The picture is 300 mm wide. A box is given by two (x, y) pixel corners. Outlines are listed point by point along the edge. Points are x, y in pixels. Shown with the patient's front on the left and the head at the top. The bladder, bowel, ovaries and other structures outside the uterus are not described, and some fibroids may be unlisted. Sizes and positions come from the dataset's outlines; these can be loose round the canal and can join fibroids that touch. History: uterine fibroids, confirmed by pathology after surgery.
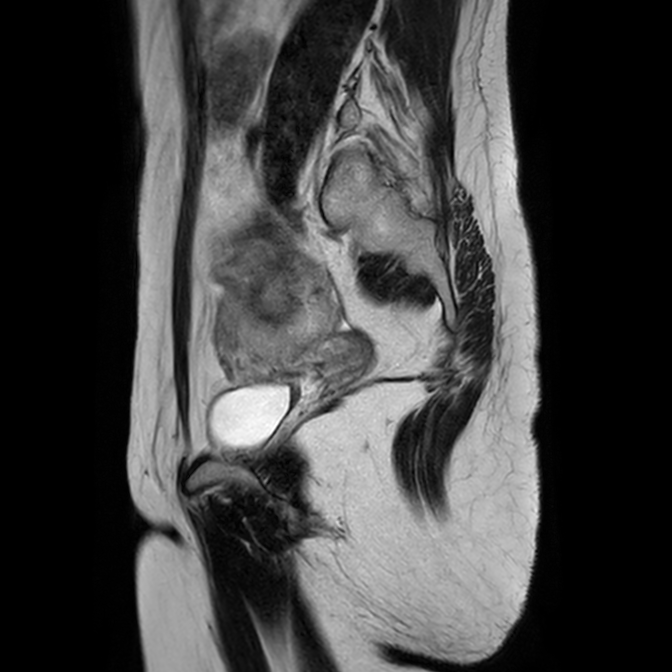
MRI of the female pelvis, T2-weighted sagittal section, whole slice.
Level: through the lateral part of the uterus, away from the endometrium.
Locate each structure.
The uterus with any fibroids is seen at box (215, 253)-(369, 385).